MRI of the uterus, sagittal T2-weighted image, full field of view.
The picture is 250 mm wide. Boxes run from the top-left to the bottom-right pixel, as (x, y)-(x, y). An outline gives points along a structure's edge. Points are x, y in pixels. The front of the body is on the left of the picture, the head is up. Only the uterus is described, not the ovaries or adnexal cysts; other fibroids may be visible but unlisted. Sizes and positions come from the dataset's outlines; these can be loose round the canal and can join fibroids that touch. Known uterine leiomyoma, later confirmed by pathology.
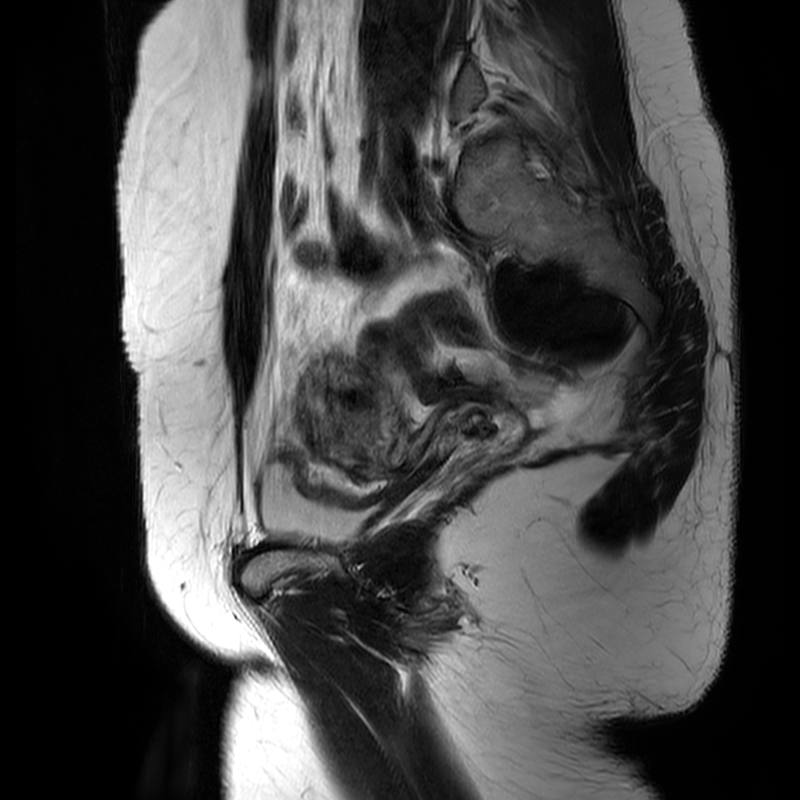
The slice passes through the lateral part of the uterus, away from the endometrium. There is an 11 x 6 mm intramural myoma.
Uterus: box (294, 354)-(409, 482).
The myoma occupies box (338, 390)-(371, 408).